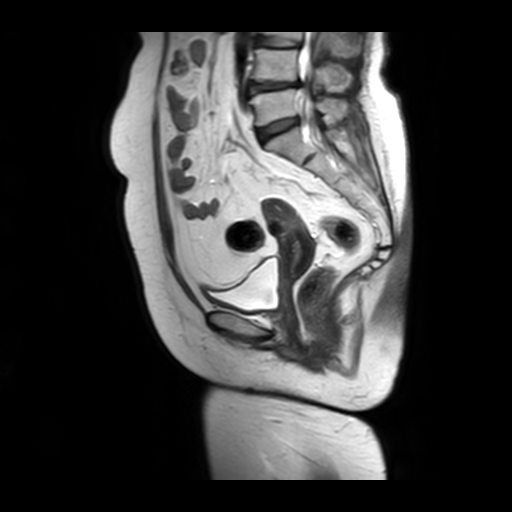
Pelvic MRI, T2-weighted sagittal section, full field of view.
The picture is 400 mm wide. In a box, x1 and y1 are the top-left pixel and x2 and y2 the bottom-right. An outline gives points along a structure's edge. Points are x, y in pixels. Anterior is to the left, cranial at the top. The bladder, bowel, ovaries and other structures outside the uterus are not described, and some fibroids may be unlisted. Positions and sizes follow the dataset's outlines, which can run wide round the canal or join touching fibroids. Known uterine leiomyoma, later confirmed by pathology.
The slice passes through the endocervical canal and the edge of the endometrial canal. An intramural/subserosal fibroid low in the anterior body, near the isthmus measures 12 x 10 mm. It is T2 hypointense to the myometrium.
Uterus: outline 268,197 281,198 294,208 315,242 311,263 297,276 284,276 284,263 278,252 277,239 268,232 261,208 261,201.
The endocervical canal occupies outline 293,233 295,239 298,241 300,249 300,260 293,266 293,276 292,276 291,267 294,258 293,243 295,241.
The endometrial canal is seen at box x1=274 y1=205 x2=281 y2=210.
The fibroid is seen at outline 274,222 279,224 281,226 281,229 280,232 277,234 271,235 268,232 268,227 271,223.